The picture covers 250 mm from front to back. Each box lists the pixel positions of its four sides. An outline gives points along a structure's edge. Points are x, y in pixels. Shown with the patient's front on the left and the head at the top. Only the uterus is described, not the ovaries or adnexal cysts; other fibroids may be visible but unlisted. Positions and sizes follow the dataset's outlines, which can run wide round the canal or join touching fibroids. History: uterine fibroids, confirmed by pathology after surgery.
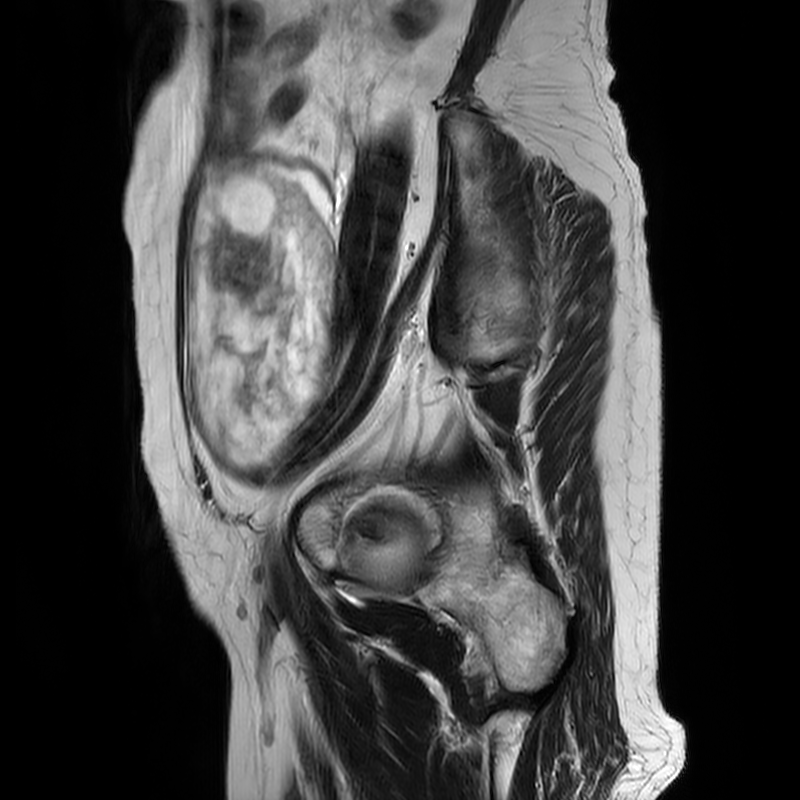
MRI of the pelvis, T2-weighted sagittal image.
Level: through fibroid tissue at the edge of the uterus. A fibroid measures 9.8 x 5.2 cm. It is larger on neighboring slices. It has heterogeneous T2 signal.
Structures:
- Fibroid: box left=186, top=159, right=335, bottom=469